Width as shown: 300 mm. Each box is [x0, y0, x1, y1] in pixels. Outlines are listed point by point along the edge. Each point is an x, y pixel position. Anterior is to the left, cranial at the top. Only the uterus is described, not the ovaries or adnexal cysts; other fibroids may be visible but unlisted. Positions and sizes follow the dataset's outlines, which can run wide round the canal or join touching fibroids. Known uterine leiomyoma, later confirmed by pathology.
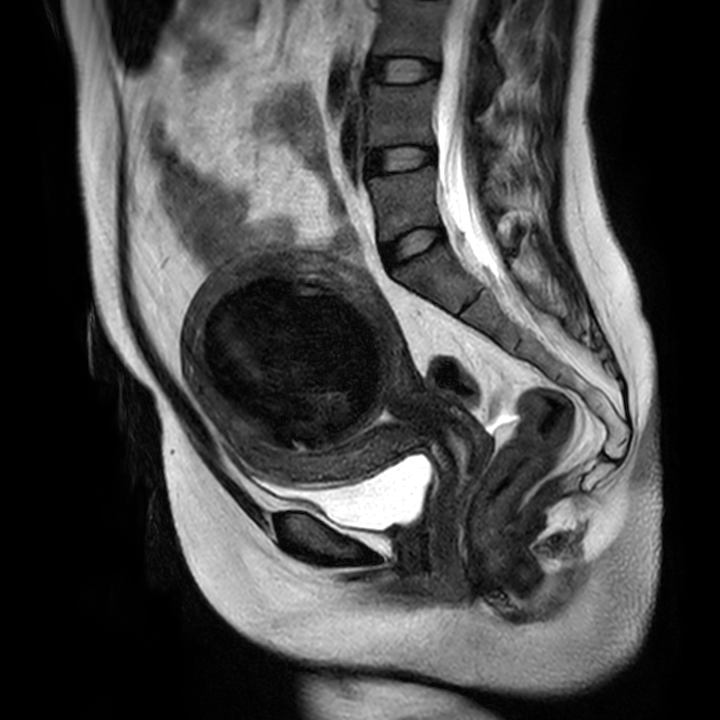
MRI of the female pelvis, T2-weighted sagittal section, whole slice.
Findings: Level: through the endometrial and endocervical canals. The uterus lies anteverted. A myoma in the posterior body measures 8.0 x 7.0 cm. On T2 it is hypointense relative to the myometrium.
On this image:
- Uterus: box [180, 249, 486, 505]
- Endocervical canal: outline 448,427 453,428 461,435 469,446 465,467 465,474 468,479 462,486 458,475 456,454 448,444 448,433 446,429
- Endometrial canal: outline 386,406 387,412 392,417 402,422 389,421 379,423 346,444 329,449 326,451 292,453 270,447 261,442 264,442 281,450 319,450 344,440 354,433 372,425 381,416
- Myoma: box [200, 281, 379, 449]
Impression: Uterine myoma, 8.0 x 7.0 cm in this plane.